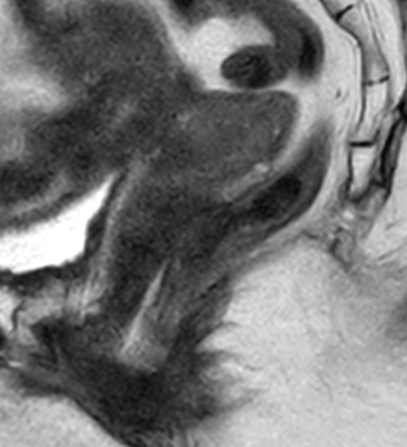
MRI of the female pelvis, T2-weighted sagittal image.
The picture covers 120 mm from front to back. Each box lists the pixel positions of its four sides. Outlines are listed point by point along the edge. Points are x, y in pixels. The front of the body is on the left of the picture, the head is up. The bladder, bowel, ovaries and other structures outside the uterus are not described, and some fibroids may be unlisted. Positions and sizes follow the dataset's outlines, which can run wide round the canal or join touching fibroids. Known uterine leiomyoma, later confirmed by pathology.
This image runs through the lateral part of the uterus, away from the endometrium.
Uterus: outline (273, 94) (297, 106) (287, 146) (209, 214) (179, 259) (161, 262) (117, 237) (115, 212) (174, 108) (191, 99).